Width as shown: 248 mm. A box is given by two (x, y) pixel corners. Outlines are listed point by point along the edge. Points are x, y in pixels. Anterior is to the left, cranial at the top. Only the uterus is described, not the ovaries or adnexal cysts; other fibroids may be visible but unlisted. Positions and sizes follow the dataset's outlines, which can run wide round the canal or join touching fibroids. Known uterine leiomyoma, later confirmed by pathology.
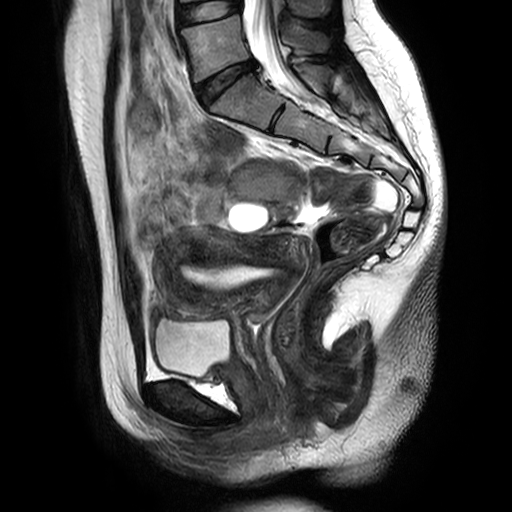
Pelvic MRI, sagittal T2 slice, whole slice.
Level: through the endometrial canal.
Uterus with any fibroids: box (154, 226)-(303, 321).
Endometrial and endocervical canal: box (180, 265)-(284, 289).